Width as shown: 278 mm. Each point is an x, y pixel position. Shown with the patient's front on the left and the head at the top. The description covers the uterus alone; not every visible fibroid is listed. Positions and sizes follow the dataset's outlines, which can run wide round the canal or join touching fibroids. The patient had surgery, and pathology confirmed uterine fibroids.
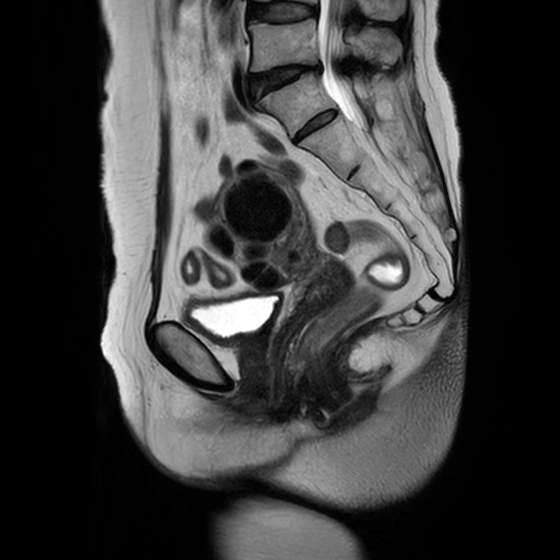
MRI of the female pelvis, T2-weighted sagittal image.
This image runs through the myometrium beside the endometrial canal. This slice shows at least six leiomyomas. Leiomyoma 1 at (256, 208): 35 x 33 mm, intramural, T2 hypointense to the myometrium. Leiomyoma 2 at (261, 276): 19 x 15 mm, intramural/subserosal, T2 hypointense to the myometrium. Leiomyoma 3 at (220, 236): 18 x 11 mm, T2 hypointense to the myometrium. Leiomyoma 4 at (255, 251): 12 x 7 mm, T2 hypointense to the myometrium. Leiomyoma 5 at (247, 165): 11 x 8 mm, subserosal, T2 hypointense to the myometrium. Leiomyoma 6 at (293, 255): 7 x 6 mm, intramural.